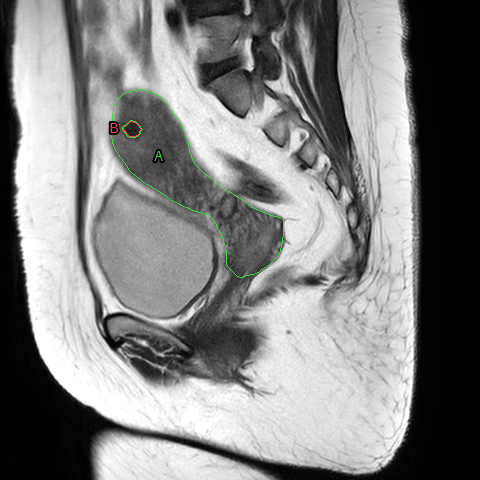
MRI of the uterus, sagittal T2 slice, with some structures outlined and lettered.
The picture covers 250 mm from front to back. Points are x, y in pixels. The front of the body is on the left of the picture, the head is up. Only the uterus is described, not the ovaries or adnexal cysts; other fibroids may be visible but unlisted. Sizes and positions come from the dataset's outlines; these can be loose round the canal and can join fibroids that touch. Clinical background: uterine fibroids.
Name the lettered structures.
A: myometrium
B: fibroid
Level: through the lateral part of the uterus, away from the endometrium. An intramural fibroid at (132, 129) measures 10 x 8 mm. On T2 it is hypointense relative to the myometrium.